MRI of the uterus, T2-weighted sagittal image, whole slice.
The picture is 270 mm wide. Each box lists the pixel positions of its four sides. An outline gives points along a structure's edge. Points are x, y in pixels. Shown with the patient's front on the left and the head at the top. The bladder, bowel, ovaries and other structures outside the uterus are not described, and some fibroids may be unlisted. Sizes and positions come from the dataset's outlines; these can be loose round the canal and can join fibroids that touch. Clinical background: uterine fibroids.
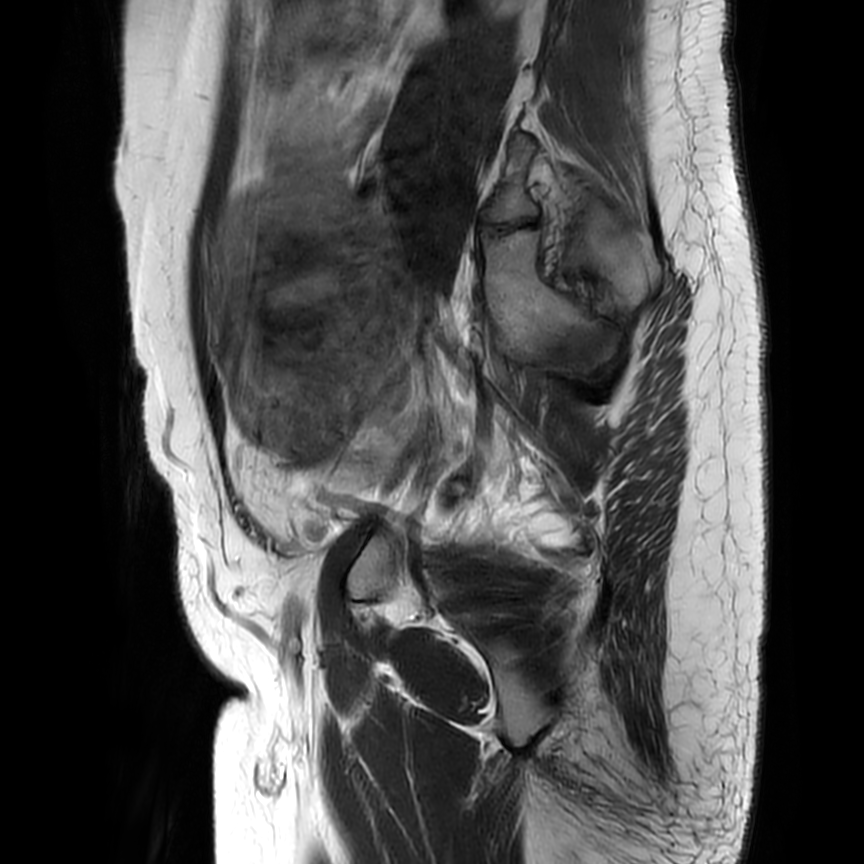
The slice passes through the lateral part of the uterus, away from the endometrium. There is a 49 x 39 mm fibroid. It is larger on neighboring slices.